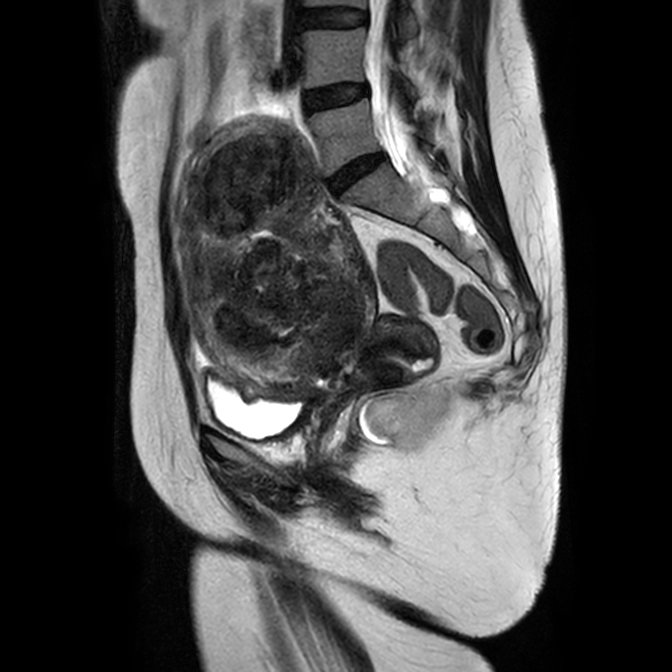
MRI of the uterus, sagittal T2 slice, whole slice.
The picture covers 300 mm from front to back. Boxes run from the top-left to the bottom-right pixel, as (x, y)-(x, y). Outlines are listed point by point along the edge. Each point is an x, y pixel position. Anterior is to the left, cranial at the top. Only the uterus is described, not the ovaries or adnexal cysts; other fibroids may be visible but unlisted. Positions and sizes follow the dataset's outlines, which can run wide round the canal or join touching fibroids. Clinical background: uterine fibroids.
Level: along the endocervical canal and up the endometrial canal. At least two leiomyomas are seen. Leiomyoma 1: 72 x 52 mm. Leiomyoma 2: 54 x 37 mm, in the posterior body. Both are hypointense to the myometrium on T2. There is a nabothian cyst of 10 mm.
[{"name": "whole uterus", "at": "outline (247, 115) (280, 120) (303, 137) (325, 198) (348, 221) (363, 250) (376, 314) (414, 321) (433, 334) (435, 353) (429, 368) (402, 379) (356, 383) (331, 395) (270, 397) (253, 394) (225, 377) (199, 346) (178, 248) (178, 188) (195, 152) (220, 127)"}, {"name": "endocervical canal", "at": "outline (388, 353) (397, 354) (408, 360) (418, 360) (413, 364) (413, 369) (415, 371) (422, 369) (408, 377) (406, 371) (399, 365) (386, 359) (385, 356)"}, {"name": "endometrial canal", "at": "outline (262, 231) (270, 232) (284, 239) (261, 237) (250, 245) (241, 248) (243, 241) (247, 237)"}, {"name": "leiomyoma 1", "at": "outline (261, 238) (273, 238) (316, 258) (331, 279) (355, 286) (363, 296) (359, 337) (321, 376) (304, 376) (294, 368) (293, 346) (241, 350) (216, 327) (220, 301) (212, 288) (215, 267) (225, 259) (244, 258)"}, {"name": "leiomyoma 2", "at": "outline (251, 135) (279, 136) (290, 145) (295, 183) (288, 197) (268, 206) (254, 224) (235, 236) (218, 236) (194, 218) (189, 184) (221, 146)"}, {"name": "nabothian cyst", "at": "box (414, 358)-(432, 370)"}]